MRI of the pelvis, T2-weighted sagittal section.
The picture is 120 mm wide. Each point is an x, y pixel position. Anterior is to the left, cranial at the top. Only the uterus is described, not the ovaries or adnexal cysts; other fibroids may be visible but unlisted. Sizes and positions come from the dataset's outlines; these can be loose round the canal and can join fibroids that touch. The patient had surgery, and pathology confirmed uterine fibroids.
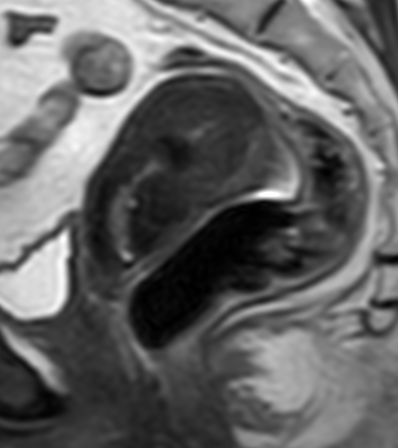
Findings: The slice passes through the endocervical canal and the edge of the endometrial canal. At least two fibroids are seen. Fibroid 1 at (266, 169): 14 x 13 mm, intramural/subserosal, at the posterior fundus, intermediate T2 signal. Fibroid 2 at (171, 151): 11 x 10 mm, intramural, T2 hypointense to the myometrium. Fibroid 1 lies mostly within the myometrium and has a subserosal part. This slice cuts fibroid 1 off-center. At least two nabothian cysts are seen, the largest 4 mm.
Impression: Multiple uterine fibroids, the largest 14 x 13 mm in this plane.